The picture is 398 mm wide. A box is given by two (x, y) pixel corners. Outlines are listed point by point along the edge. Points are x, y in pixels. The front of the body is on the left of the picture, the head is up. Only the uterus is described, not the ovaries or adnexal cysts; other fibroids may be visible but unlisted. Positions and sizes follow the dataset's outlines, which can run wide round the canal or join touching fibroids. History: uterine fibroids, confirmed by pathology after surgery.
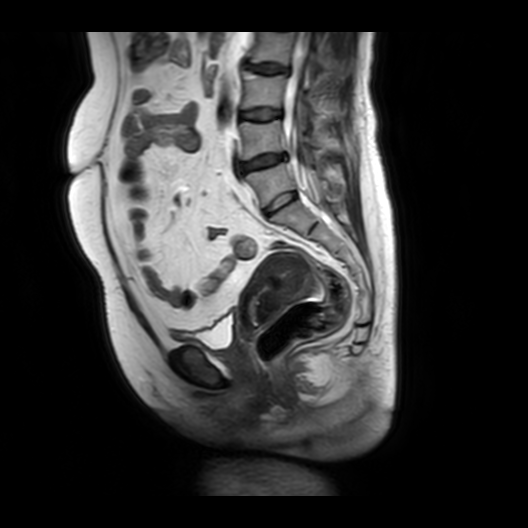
Pelvic MRI, T2-weighted sagittal image, full field of view.
Level: through the endocervical canal and the edge of the endometrial canal. Two fibroids are recorded on this image. Fibroid 1: 1.4 x 1.3 cm, intramural/subserosal, in the posterior fundus, intermediate T2 signal. Fibroid 2: 1.1 x 1.0 cm, intramural, T2 hypointense to the myometrium. Fibroid 1 lies mostly within the myometrium and has a subserosal part. There are nabothian cysts, up to 4 mm.
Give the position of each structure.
The whole uterus lies at box (239, 252)-(319, 332).
The endocervical canal lies at outline (267, 285) (271, 289) (264, 292) (258, 298) (258, 302) (257, 301) (255, 302) (256, 310) (254, 318) (256, 322) (254, 322) (253, 325) (251, 323) (251, 320) (249, 317) (249, 302) (256, 293).
Endometrial canal: outline (287, 271) (288, 271) (283, 276) (281, 280) (278, 277) (277, 277) (278, 276) (280, 276) (283, 273).
Fibroid 1 occupies box (304, 281)-(318, 296).
Fibroid 2 occupies box (268, 277)-(280, 288).
Nabothian cyst 1 lies at box (254, 323)-(257, 326).
Nabothian cyst 2 is seen at box (256, 302)-(258, 304).